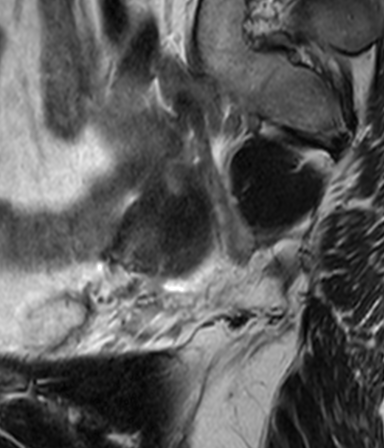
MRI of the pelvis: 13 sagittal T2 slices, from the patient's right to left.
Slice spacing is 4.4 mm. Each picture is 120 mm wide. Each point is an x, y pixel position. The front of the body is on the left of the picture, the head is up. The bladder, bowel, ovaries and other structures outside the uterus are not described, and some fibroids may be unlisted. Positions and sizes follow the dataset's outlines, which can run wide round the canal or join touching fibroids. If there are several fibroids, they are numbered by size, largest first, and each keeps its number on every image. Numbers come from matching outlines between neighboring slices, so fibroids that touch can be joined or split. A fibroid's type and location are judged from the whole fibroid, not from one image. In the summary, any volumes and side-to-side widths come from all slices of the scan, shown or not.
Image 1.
The slice passes through the right lateral part of the uterus, away from the endometrium.
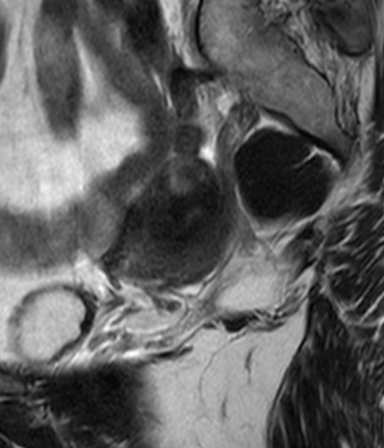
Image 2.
Level: through the edge of the endometrial canal.
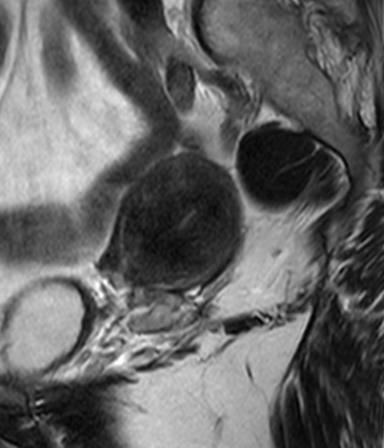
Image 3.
The plane lies through the myometrium, at the margin of the endometrial canal.
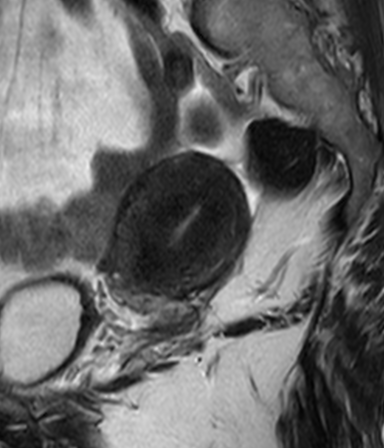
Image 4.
The plane lies through the myometrium, at the margin of the endometrial canal.
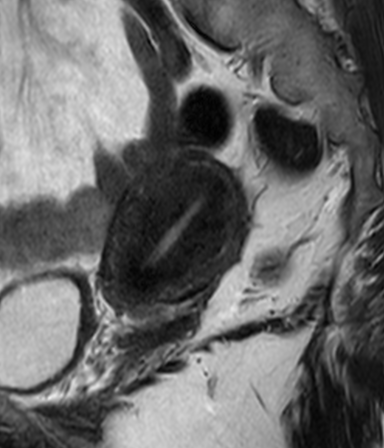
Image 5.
The slice passes through the body of the uterus and its endometrium. Endometrial thickness is about 3 mm here.
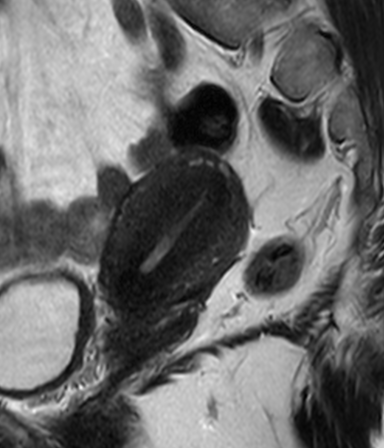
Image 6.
The plane lies through the endometrial canal.
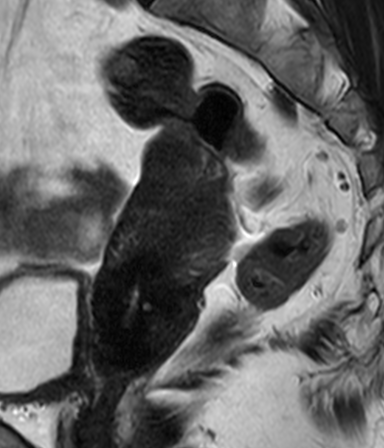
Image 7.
Level: through the endocervical canal, with the endometrium out of plane. There is a 2.0 x 1.8 cm intramural/subserosal fibroid at the anterior fundus at (168, 158). It is T2 isointense to the myometrium.
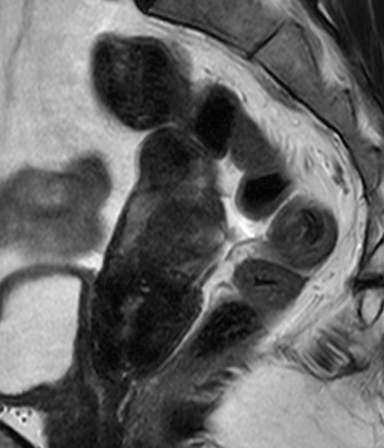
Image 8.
This image runs through the cervix and its canal but beside the endometrium. An intramural/subserosal fibroid at the anterior fundus at (165, 158) measures 1.7 x 1.6 cm.
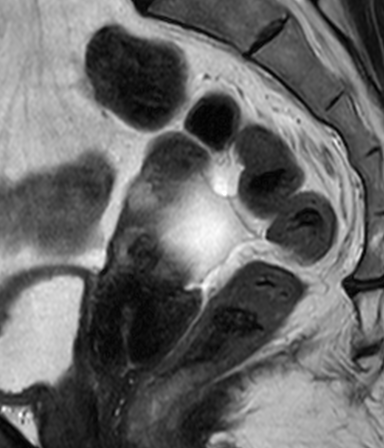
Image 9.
This image runs through the endocervical canal, with the endometrium out of plane.
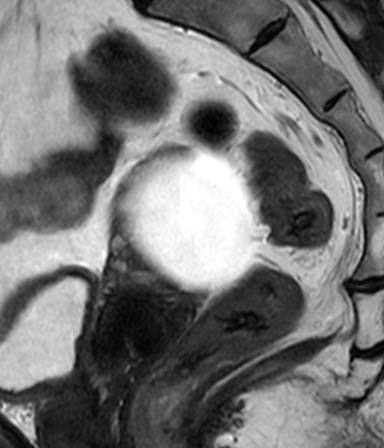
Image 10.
This image runs through the endocervical canal, with the endometrium out of plane.
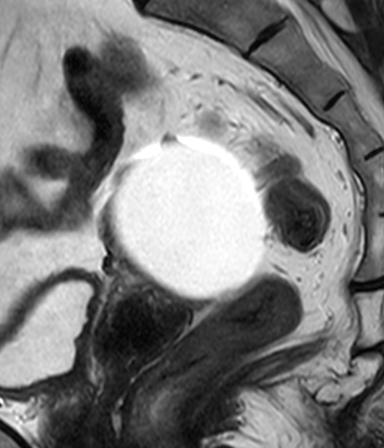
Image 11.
This image runs through the cervix.
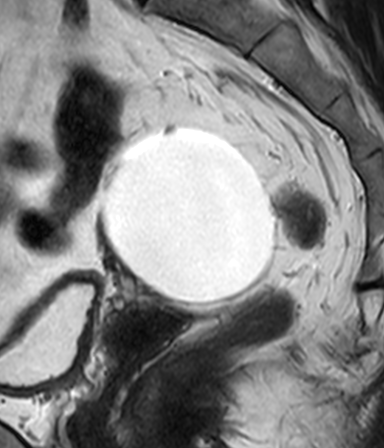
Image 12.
The slice passes through the cervix.
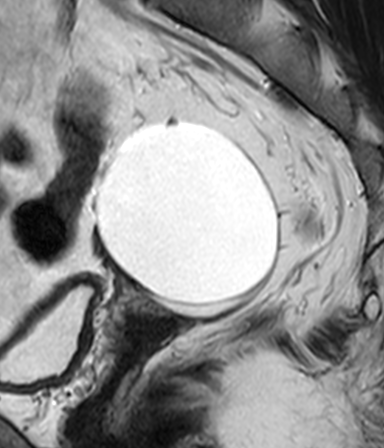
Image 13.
Level: through the cervix.
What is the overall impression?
A single fibroid is recorded. The fibroid (image 7): 2.0 x 1.8 cm, intramural/subserosal, at the anterior fundus, T2 isointense to the myometrium. The diagnosis of leiomyoma was confirmed by pathology.